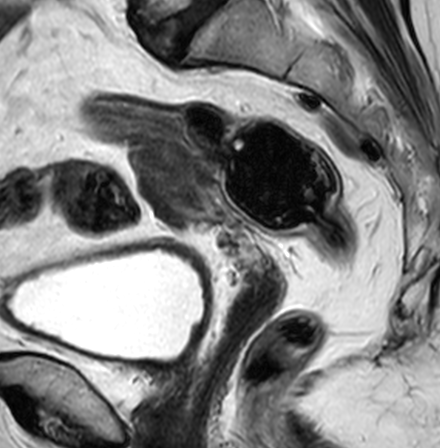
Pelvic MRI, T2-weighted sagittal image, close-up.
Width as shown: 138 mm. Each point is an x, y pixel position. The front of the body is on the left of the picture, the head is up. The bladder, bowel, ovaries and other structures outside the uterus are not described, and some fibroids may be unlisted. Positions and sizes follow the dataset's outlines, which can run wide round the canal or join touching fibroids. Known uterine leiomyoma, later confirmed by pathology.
The plane lies through the lateral part of the uterus.
Structures:
- Myometrium: (180, 192)